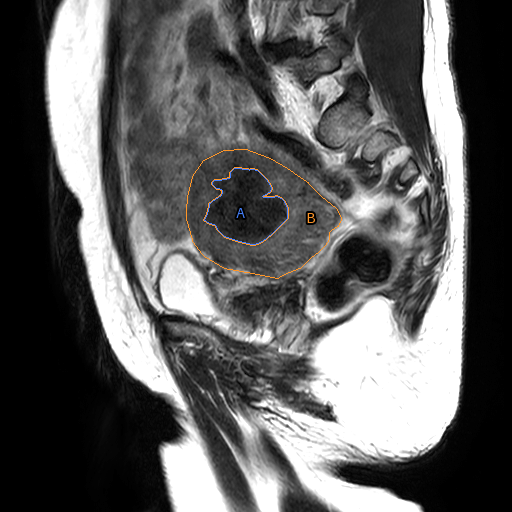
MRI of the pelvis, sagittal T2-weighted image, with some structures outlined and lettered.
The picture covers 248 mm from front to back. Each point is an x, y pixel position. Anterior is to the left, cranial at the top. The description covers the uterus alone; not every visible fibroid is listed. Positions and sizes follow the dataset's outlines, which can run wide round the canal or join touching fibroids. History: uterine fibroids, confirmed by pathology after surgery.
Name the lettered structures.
A: myoma
B: myometrium
Level: through the lateral part of the uterus, away from the endometrium. There is a 41 x 38 mm intramural myoma. It is hypointense to the myometrium on T2.